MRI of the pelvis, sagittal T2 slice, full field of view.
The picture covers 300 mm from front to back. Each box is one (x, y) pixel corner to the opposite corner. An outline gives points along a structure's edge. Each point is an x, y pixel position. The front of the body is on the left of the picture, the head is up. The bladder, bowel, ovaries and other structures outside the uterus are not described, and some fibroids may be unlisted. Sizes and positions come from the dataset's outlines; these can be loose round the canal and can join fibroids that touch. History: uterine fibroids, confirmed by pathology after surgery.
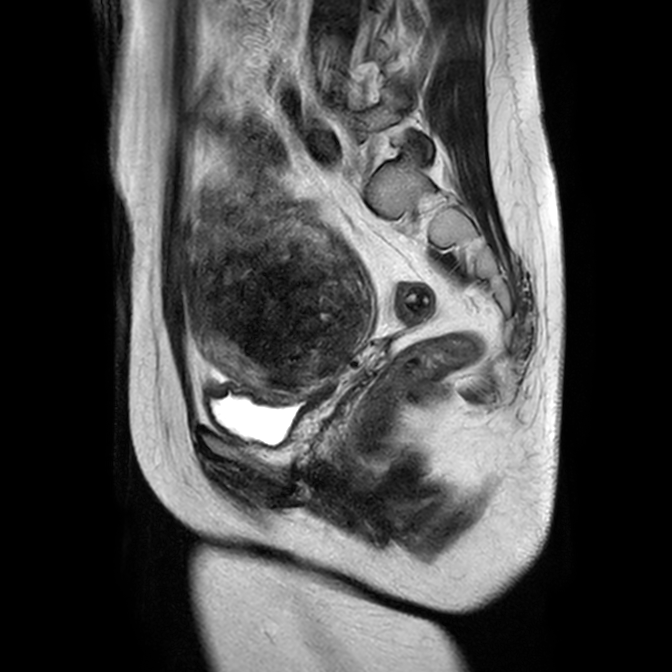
This image runs through the lateral part of the uterus. A 7.3 x 6.9 cm fibroid is seen. It has heterogeneous T2 signal.
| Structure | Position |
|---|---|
| whole uterus | box (183, 167) to (377, 395) |
| fibroid | box (216, 221) to (368, 383) |